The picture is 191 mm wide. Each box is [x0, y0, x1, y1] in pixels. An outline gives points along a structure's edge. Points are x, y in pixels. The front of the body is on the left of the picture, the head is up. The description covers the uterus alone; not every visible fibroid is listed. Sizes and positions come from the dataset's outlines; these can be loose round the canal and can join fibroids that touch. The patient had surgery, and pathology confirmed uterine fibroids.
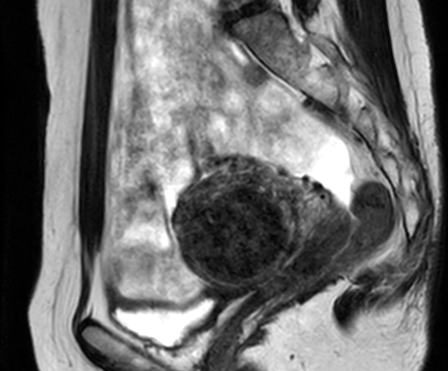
Pelvic MRI, T2-weighted sagittal image, magnified view.
This image runs through the lateral part of the uterus, away from the endometrium. An intramural myoma measures 4.2 x 3.8 cm. It lies within the myometrium and reaches the serosal surface. On T2 it is hypointense relative to the myometrium.
The uterus is seen at outline 225,155 281,166 293,175 302,197 295,253 251,285 224,287 196,274 174,229 183,190 206,159.
The myoma lies at outline 235,190 261,193 281,211 285,222 285,239 278,255 269,266 252,278 230,279 214,274 192,247 194,223 202,208.